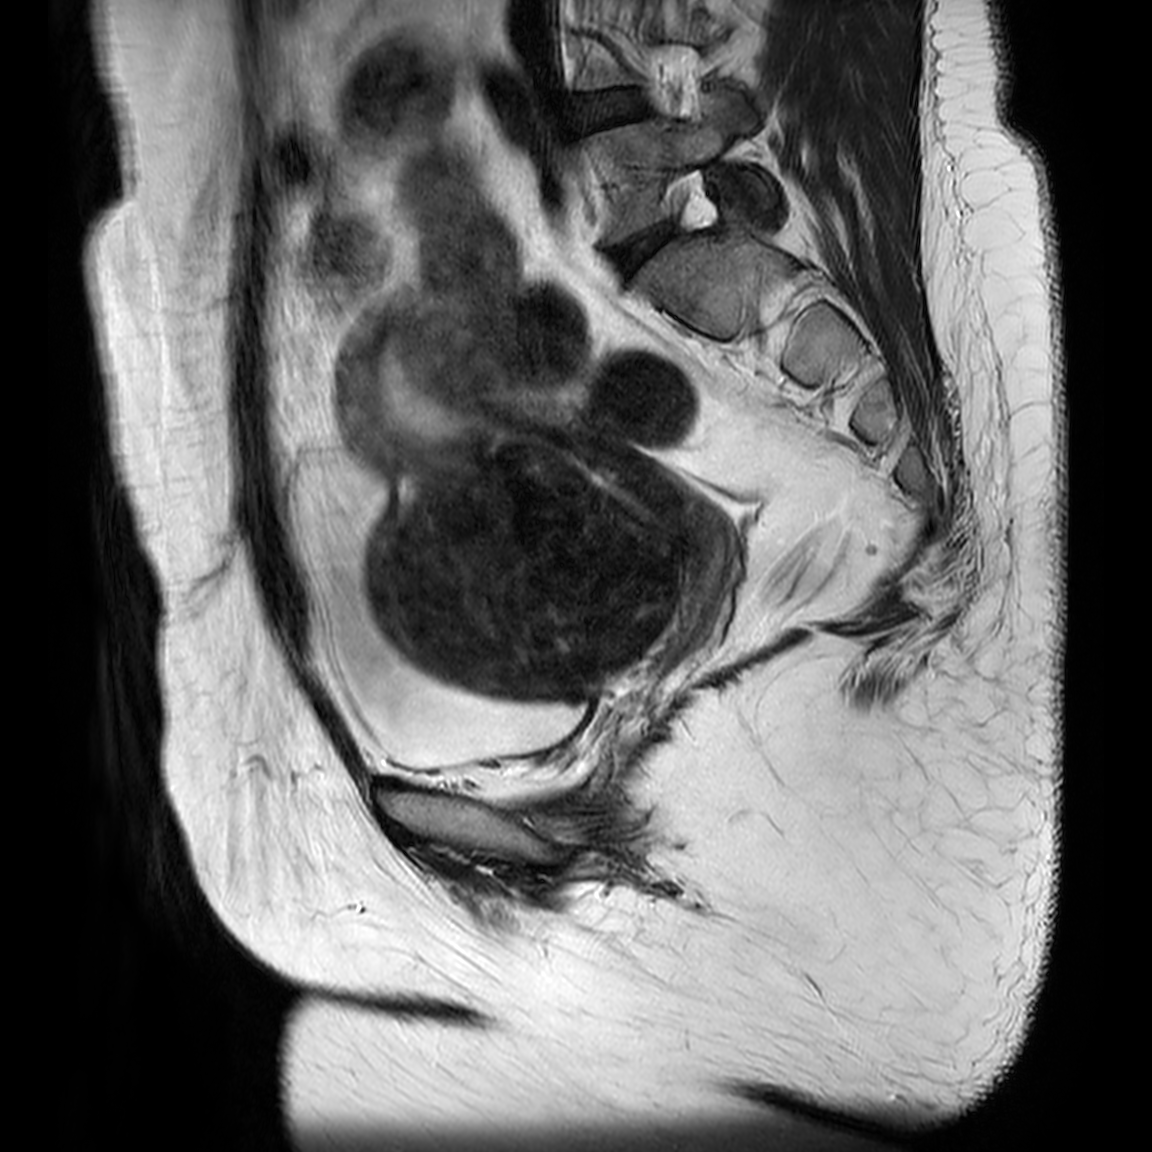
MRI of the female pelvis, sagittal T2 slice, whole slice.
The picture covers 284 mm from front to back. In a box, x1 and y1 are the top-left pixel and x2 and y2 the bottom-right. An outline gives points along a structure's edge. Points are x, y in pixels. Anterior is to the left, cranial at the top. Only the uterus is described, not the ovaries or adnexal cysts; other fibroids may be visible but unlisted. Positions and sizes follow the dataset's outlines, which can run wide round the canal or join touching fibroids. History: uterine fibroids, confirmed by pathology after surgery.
This image runs through the body of the uterus and its endometrium. This slice shows at least two myomas. Myoma 1: 7.3 x 5.3 cm, in the anterior body and isthmus, T2 hypointense to the myometrium. Myoma 2: 2.6 x 1.6 cm, in the posterior body just below the fundus, T2 isointense to the myometrium. The endometrium is about 9 mm thick on this image.
[{"name": "uterus with any fibroids", "at": "outline 409,291 462,305 535,393 635,449 701,508 701,551 675,569 675,614 617,675 568,690 480,683 424,655 406,634 385,557 418,491 346,444 335,357 363,314"}, {"name": "endometrial and endocervical canal", "at": "outline 388,343 398,354 404,379 420,395 498,431 538,436 569,451 642,505 648,517 543,445 504,439 495,449 496,438 487,433 433,439 402,428 389,415 380,384 380,362"}, {"name": "myoma 1", "at": "outline 470,474 525,474 658,545 678,596 651,649 592,686 523,691 461,677 416,648 398,619 385,557 428,478"}, {"name": "myoma 2", "at": "outline 429,311 451,312 469,326 475,343 495,369 493,389 469,399 438,385 425,373 414,357 413,327"}]